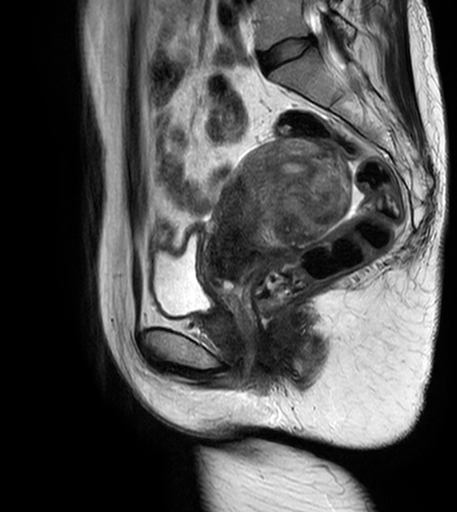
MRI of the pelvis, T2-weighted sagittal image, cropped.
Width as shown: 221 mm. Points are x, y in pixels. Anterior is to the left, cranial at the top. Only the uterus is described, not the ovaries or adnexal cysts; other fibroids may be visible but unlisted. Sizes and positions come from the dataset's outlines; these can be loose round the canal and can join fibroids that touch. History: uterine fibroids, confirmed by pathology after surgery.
Level: through the endometrial canal. Two fibroids are recorded on this image. Fibroid 1 at (322, 207): 17 x 16 mm, intramural, in the posterior fundus, T2 isointense to the myometrium. Fibroid 2 at (291, 229): 16 x 14 mm, in the posterior body just above the isthmus, T2 hypointense to the myometrium.